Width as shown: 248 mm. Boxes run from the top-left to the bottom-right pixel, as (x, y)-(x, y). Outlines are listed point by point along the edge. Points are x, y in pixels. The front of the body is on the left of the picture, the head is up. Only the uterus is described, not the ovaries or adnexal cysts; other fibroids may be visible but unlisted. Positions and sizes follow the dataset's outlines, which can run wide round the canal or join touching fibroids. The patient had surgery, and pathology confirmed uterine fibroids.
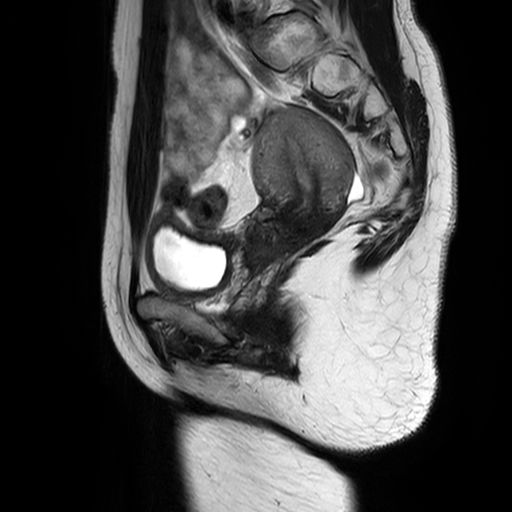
Pelvic MRI, T2-weighted sagittal image.
The plane lies through the body of the uterus and its endometrium. The endometrium is about 5 mm thick on this image.
Whole uterus: outline (294, 104) (324, 122) (344, 142) (353, 157) (352, 180) (341, 215) (333, 223) (298, 245) (257, 256) (246, 249) (242, 229) (242, 221) (258, 203) (250, 175) (253, 139) (272, 111).
Endometrial canal: outline (289, 138) (299, 146) (304, 165) (311, 179) (311, 199) (309, 205) (304, 211) (297, 213) (293, 210) (297, 208) (301, 201) (301, 183) (288, 142).